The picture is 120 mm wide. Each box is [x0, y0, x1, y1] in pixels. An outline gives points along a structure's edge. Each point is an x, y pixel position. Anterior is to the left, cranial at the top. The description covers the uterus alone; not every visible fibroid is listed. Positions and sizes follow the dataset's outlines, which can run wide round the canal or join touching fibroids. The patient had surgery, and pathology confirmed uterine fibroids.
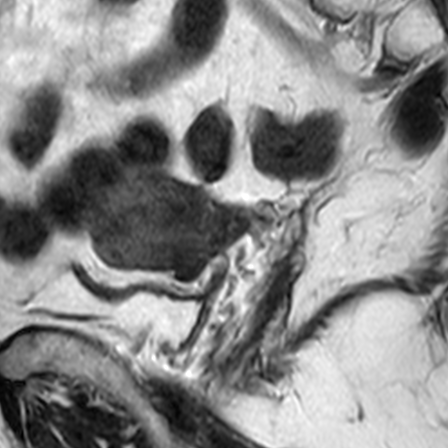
MRI of the pelvis, sagittal T2-weighted image, cropped.
Level: through the lateral part of the uterus. An intramural leiomyoma measures 4 x 4 mm.
Structures:
- Uterus: outline 145,168 197,185 250,221 190,280 168,270 112,268 93,250 100,201
- Leiomyoma: box [172, 202, 183, 214]